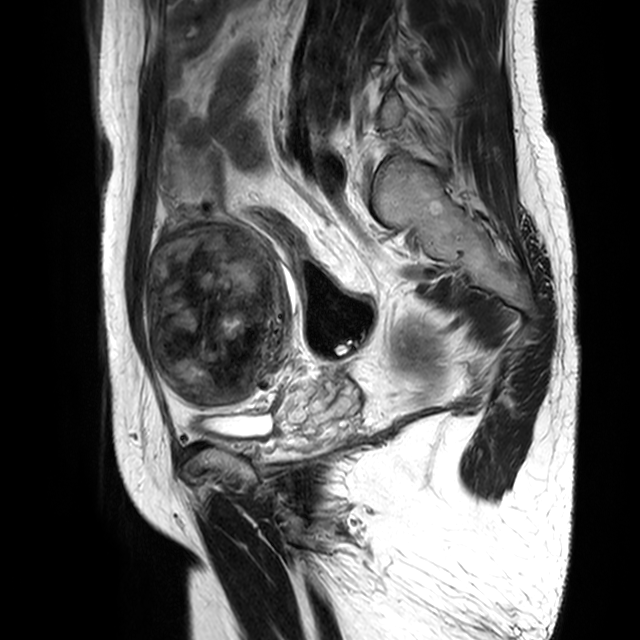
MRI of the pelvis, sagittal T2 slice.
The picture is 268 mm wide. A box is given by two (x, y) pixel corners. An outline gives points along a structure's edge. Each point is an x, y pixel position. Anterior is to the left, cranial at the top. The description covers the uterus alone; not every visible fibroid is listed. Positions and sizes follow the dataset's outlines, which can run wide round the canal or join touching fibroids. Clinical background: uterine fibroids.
Level: through the lateral part of the uterus, away from the endometrium. An intramural/subserosal myoma measures 76 x 57 mm. It bulges the serosal contour. It is heterogeneous on T2, with areas of lower and higher signal.